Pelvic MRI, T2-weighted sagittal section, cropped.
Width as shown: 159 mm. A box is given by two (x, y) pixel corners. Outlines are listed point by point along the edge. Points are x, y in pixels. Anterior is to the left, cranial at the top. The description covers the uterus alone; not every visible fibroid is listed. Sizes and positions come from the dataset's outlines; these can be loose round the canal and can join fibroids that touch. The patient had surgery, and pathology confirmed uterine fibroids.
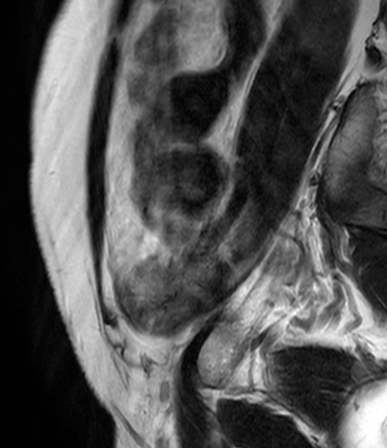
The slice passes through the lateral part of the uterus.
The uterus with any fibroids is seen at box (119, 251)-(230, 333).